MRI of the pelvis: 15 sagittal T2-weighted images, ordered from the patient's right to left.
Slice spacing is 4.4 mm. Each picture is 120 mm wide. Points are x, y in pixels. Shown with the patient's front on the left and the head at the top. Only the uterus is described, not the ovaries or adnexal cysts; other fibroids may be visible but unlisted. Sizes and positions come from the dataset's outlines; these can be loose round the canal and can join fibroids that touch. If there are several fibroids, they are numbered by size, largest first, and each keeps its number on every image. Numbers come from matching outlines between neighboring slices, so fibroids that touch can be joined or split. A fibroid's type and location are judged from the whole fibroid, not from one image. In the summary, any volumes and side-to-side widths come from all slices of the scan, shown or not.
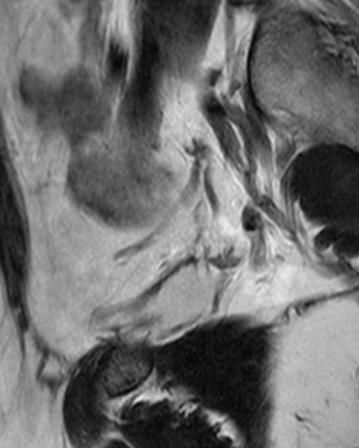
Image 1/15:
The plane lies through the right lateral part of the uterus, away from the endometrium.
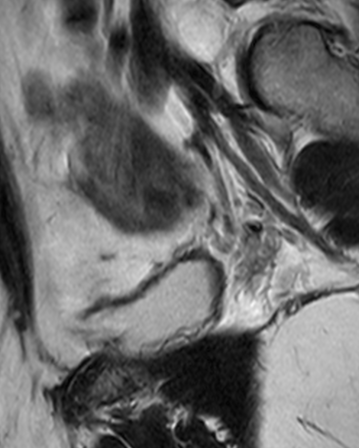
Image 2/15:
Level: through the right lateral part of the uterus. At least one fibroid is seen. Fibroid 1 at (157, 201): 1.3 x 1.0 cm, intramural, in the anterior uterine body, T2 hypointense to the myometrium.
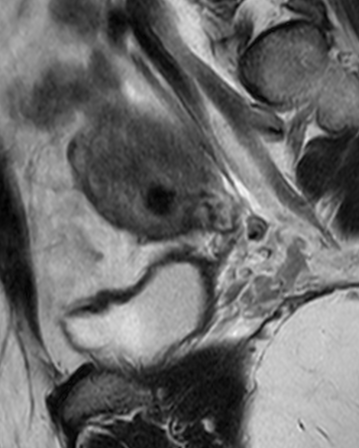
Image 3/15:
Level: through the right lateral part of the uterus. At least one fibroid is seen. Fibroid 1 at (158, 200): 1.1 x 1.0 cm, intramural, in the anterior uterine body, T2 hypointense to the myometrium.
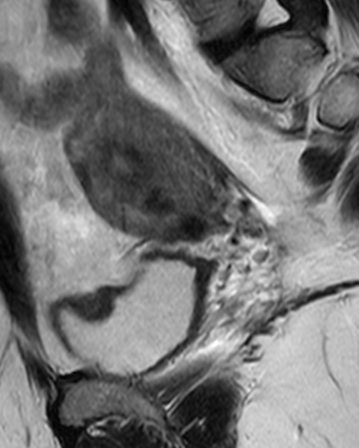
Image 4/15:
The slice passes through the edge of the endometrial canal. Three fibroids are recorded on this image. Fibroid 1 at (158, 201): 1.0 x 0.9 cm, intramural, in the anterior uterine body, T2 hypointense to the myometrium. Fibroid 2 at (191, 225): 9 x 7 mm, intramural, low in the anterior body, near the isthmus. Fibroid 4 at (132, 152): 6 x 4 mm, intramural.
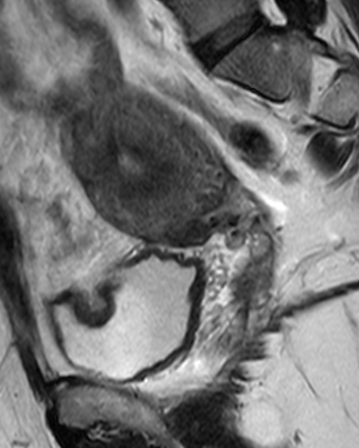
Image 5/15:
The plane lies through the edge of the endometrial canal. One fibroid is recorded on this image. Fibroid 4 at (135, 149): 6 x 3 mm, intramural.
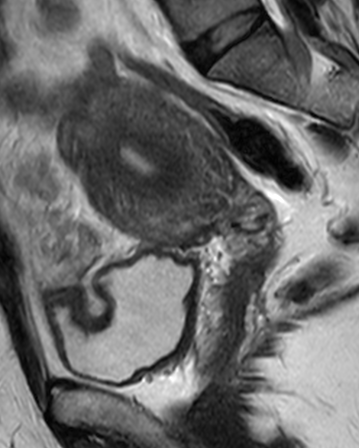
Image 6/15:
The plane lies through the body of the uterus and its endometrium.
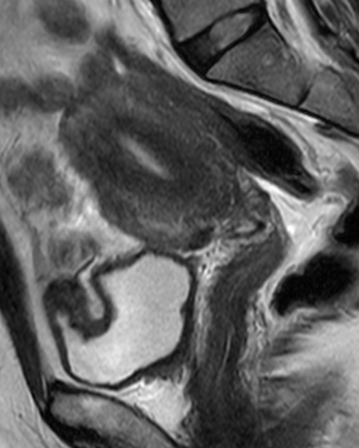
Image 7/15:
The slice passes through the body of the uterus and its endometrium.
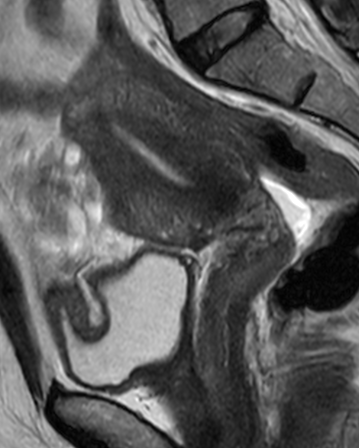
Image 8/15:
This image runs through the endometrial canal.
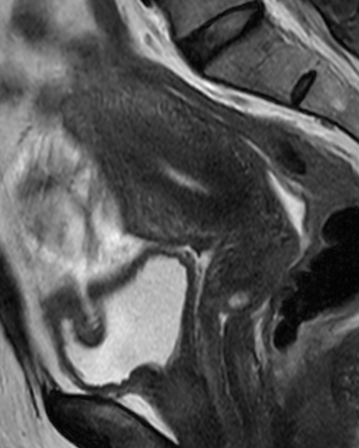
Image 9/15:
The slice passes through the endometrial canal. There is a nabothian cyst of 8 mm.
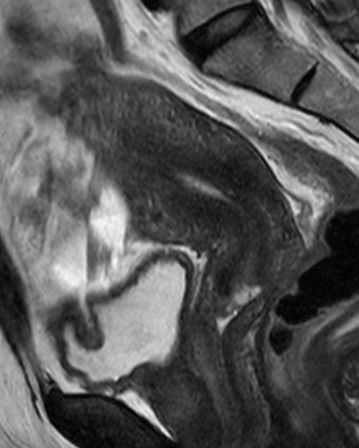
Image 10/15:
Level: through the endometrial and endocervical canals. This slice shows at least two fibroids. Fibroid 3 at (155, 215): 5 x 5 mm, intramural, in the anterior body. Fibroid 5 at (141, 212): 5 x 4 mm, intramural, in the anterior uterine body. At least two nabothian cysts are seen, the largest 5 mm.
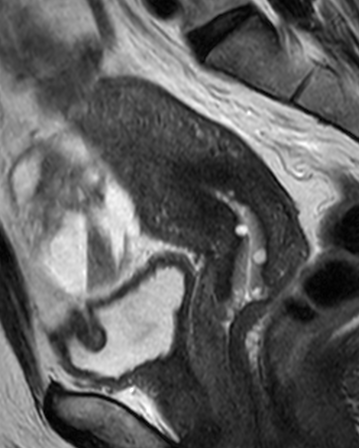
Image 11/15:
The slice passes through the endometrial and endocervical canals. At least three nabothian cysts are seen, the largest 6 mm.
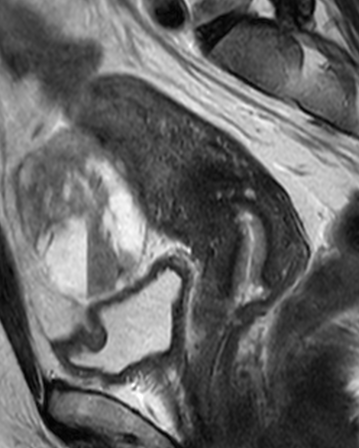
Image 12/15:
The plane lies through the cervix and its canal but beside the endometrium. At least seven nabothian cysts are seen, the largest 4 mm.
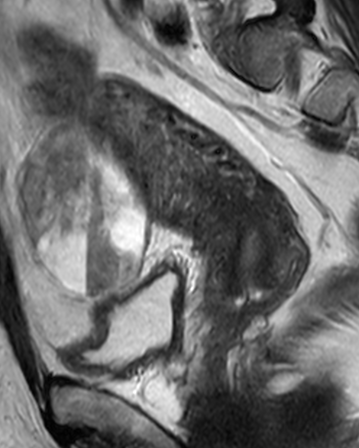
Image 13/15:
This image runs through the cervix and its canal but beside the endometrium. There are nabothian cysts, up to 3 mm.
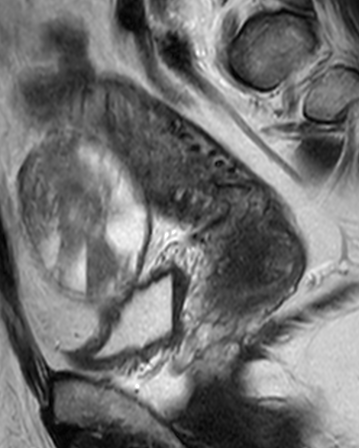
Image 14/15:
Level: through the left lateral part of the uterus.
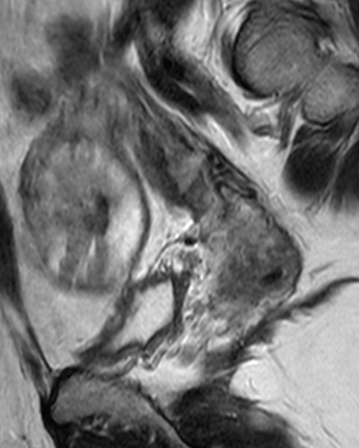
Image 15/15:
The slice passes through the left lateral part of the uterus.
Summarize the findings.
The uterus is anteverted. Uterine size with any fibroids: about 9.8 x 5.5 x 6.6 cm, 150 mL. There are at least five fibroids. Fibroid 1, the largest (image 2): 1.3 x 1.0 cm, intramural, in the anterior uterine body, T2 hypointense to the myometrium. Fibroid 2 (image 4): 9 x 7 mm, intramural, in the anterior body just above the isthmus. Fibroid 3 (image 10): 5 x 5 mm, intramural, in the anterior body. Nabothian cysts measure up to 8 mm.